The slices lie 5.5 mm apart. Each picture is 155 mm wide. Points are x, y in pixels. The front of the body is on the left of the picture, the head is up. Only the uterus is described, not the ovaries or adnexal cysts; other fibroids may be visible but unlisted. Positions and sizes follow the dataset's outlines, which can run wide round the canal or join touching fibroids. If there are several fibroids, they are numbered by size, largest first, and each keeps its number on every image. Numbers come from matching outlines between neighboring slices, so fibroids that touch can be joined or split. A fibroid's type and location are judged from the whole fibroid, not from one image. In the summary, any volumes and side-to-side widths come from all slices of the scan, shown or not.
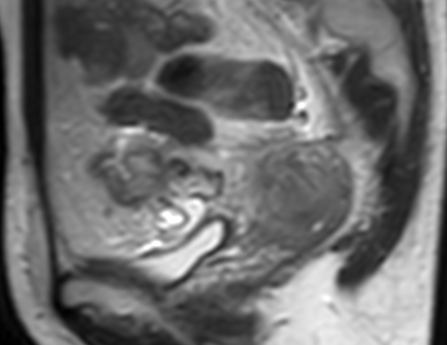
MRI of the pelvis: 10 sagittal T2-weighted images, ordered from the patient's left to right.
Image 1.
The plane lies through the left lateral part of the uterus. Points: myometrium (291, 187).
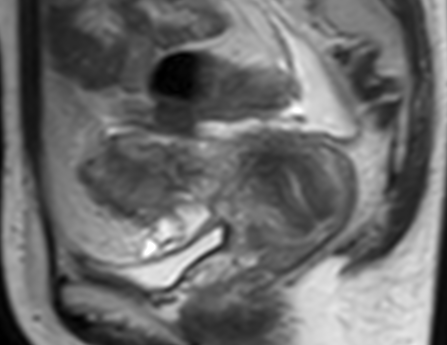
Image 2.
The slice passes through the endocervical canal, with the endometrium out of plane. Points: myometrium (135, 176), endocervical canal (296, 187).
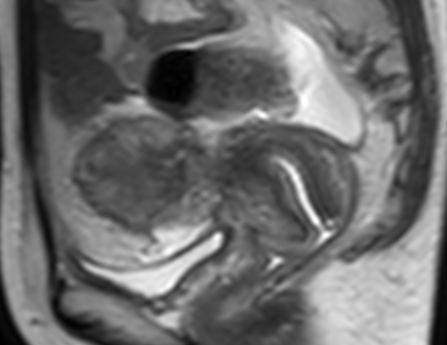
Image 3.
The plane lies through the cervix and its canal but beside the endometrium. A 3 mm nabothian cyst is seen. Points: myometrium (150, 174), endocervical canal (300, 196), nabothian cyst (330, 222).
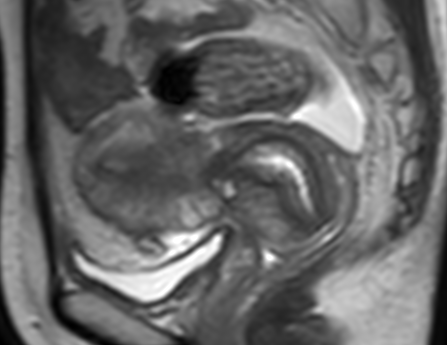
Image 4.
This image runs along the endocervical canal and up the endometrial canal. Points: myometrium (176, 176), endocervical canal (276, 159), endometrium (113, 165).
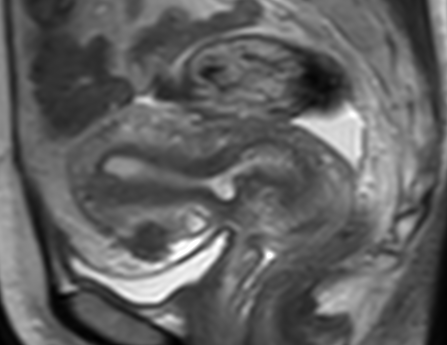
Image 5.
Level: through the body of the uterus and its endometrium. There is a 1.7 x 1.5 cm fibroid in the anterior body. It is T2 hypointense to the myometrium. Points: cervical stroma (278, 215), endocervical canal (276, 161), fibroid (150, 241).
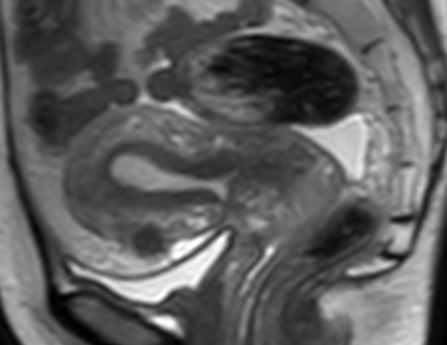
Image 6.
The plane lies through the endometrial canal. A 1.4 x 1.3 cm fibroid is seen in the anterior body. It is hypointense to the myometrium on T2. Points: myometrium (280, 178), endometrium (126, 170), fibroid (150, 241).
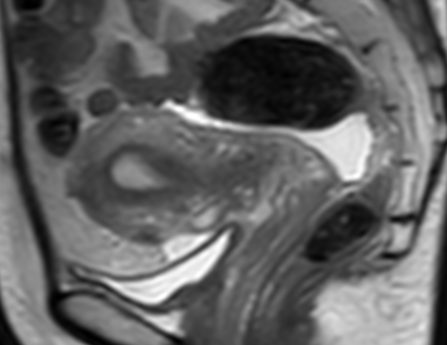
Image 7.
This image runs through the body of the uterus and its endometrium. A fibroid in the anterior uterine body measures 1.1 x 0.6 cm. Points: myometrium (215, 172), endometrium (131, 170), fibroid (146, 237).
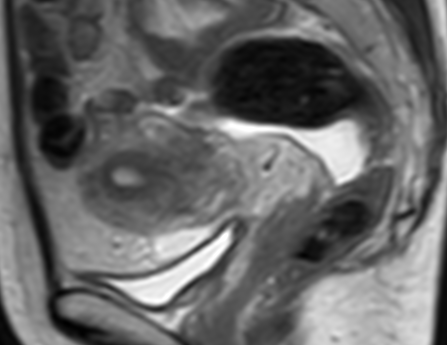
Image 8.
This image runs through the body of the uterus and its endometrium. Points: myometrium (189, 181), endometrium (122, 174).
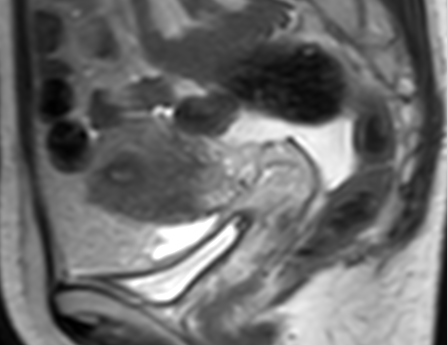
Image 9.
The slice passes through the myometrium, at the margin of the endometrial canal. Points: myometrium (174, 178), endometrium (126, 174).
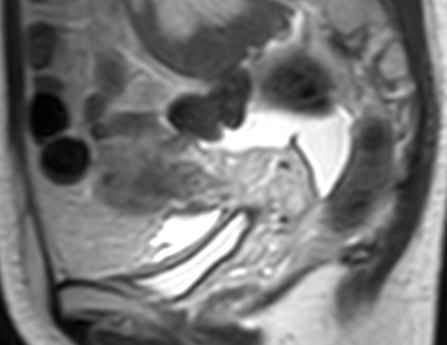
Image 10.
This image runs through the right lateral part of the uterus, away from the endometrium. Points: myometrium (129, 181).
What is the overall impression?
- The uterus is anteverted.
- With any fibroids the uterus measures about 9.2 x 4.7 x 5.5 cm (two sagittal diameters x width) and 130 mL.
- A single fibroid is recorded.
- The fibroid (image 5): 1.7 x 1.5 cm, in the anterior body, T2 hypointense to the myometrium.
- One nabothian cyst of 3 mm.
- Pathology after surgery confirmed uterine fibroids.